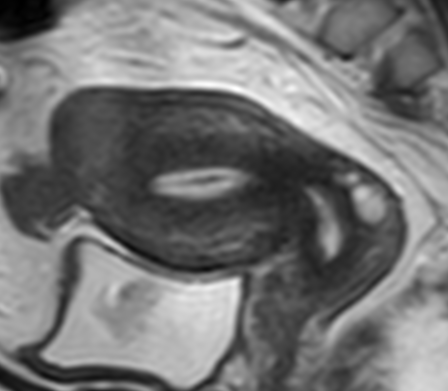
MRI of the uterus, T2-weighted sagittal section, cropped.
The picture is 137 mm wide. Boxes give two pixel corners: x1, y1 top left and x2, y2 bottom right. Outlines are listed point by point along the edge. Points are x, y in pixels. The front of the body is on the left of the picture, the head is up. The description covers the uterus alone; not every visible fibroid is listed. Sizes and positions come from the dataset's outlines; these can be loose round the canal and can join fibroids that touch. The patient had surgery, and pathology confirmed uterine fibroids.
This image runs along the endocervical canal and up the endometrial canal. Anteverted uterus. There is a 26 x 23 mm intramural fibroid in the posterior fundus at (97, 129). Endometrial thickness is about 7 mm here. There are nabothian cysts, up to 13 mm.